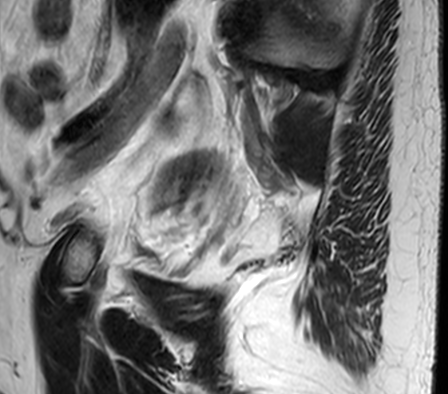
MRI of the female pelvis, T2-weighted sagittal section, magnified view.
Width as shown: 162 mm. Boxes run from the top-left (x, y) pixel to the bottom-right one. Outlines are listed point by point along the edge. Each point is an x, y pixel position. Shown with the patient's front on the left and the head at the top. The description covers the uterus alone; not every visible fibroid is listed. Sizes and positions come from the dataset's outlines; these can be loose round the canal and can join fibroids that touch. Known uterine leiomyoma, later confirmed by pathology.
This image runs through a fibroid, away from the endometrium. There is a 35 x 17 mm leiomyoma. It has heterogeneous T2 signal.
On this image:
- Leiomyoma: box (144, 150) to (224, 212)